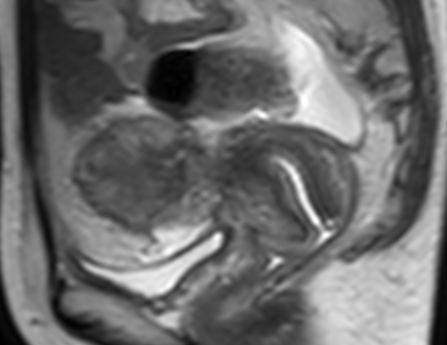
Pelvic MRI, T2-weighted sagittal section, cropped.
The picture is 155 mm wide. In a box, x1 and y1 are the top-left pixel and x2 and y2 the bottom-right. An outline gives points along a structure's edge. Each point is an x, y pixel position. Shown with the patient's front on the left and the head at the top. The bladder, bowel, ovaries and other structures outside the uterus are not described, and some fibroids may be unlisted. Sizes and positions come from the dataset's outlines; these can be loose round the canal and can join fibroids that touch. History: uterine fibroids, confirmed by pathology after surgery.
Level: through the cervix and its canal but beside the endometrium. A 3 mm nabothian cyst is seen.
The uterus with any fibroids lies at box x1=74 y1=119 x2=340 y2=248.
The endocervical canal occupies outline 272,150 285,152 309,176 317,202 328,217 326,224 330,226 322,235 315,237 304,226 285,200 285,183 261,161 263,155.
The nabothian cyst lies at box x1=327 y1=219 x2=333 y2=225.